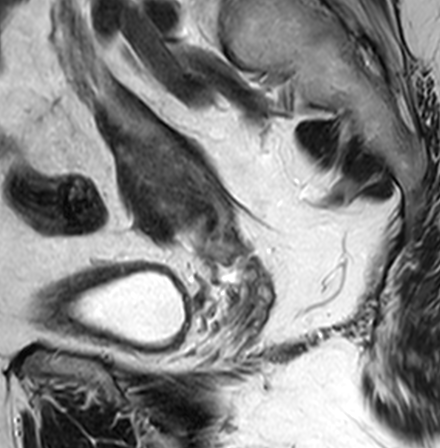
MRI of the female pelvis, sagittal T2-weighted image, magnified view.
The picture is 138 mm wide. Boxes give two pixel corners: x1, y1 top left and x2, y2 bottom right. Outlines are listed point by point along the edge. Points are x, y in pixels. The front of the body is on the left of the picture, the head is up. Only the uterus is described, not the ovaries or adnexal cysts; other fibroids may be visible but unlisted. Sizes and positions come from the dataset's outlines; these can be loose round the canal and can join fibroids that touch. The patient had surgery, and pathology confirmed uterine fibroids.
This image runs through the lateral part of the uterus, away from the endometrium.
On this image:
- Uterus: outline 149,136 189,141 220,176 243,241 224,268 198,254 187,234 144,226 129,214 116,186 116,155